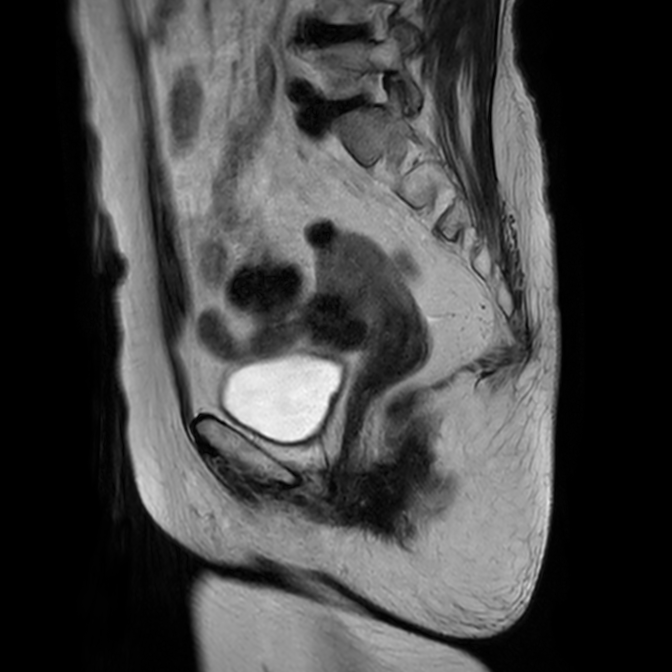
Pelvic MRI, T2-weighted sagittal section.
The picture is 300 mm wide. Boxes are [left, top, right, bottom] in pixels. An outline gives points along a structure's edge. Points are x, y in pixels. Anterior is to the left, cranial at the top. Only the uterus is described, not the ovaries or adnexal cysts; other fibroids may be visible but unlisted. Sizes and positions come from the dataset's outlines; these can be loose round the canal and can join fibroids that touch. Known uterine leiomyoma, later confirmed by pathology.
The plane lies through the myometrium beside the endometrial canal. This slice shows at least two fibroids. Fibroid 1: 30 x 22 mm. Fibroid 2: 15 x 13 mm, subserosal. Both are hypointense to the myometrium on T2.
Structures:
- Uterus with any fibroids: outline 323,219 330,220 339,234 372,241 402,283 419,326 418,354 404,367 365,373 365,350 360,345 340,349 313,338 307,307 317,293 318,250 307,243 303,231
- Fibroid 1: outline 317,294 337,295 345,302 350,315 364,322 364,335 359,346 351,349 334,348 313,338 307,307
- Fibroid 2: outline 323,219 330,220 333,223 336,230 335,235 322,246 310,246 303,234 304,228 308,224